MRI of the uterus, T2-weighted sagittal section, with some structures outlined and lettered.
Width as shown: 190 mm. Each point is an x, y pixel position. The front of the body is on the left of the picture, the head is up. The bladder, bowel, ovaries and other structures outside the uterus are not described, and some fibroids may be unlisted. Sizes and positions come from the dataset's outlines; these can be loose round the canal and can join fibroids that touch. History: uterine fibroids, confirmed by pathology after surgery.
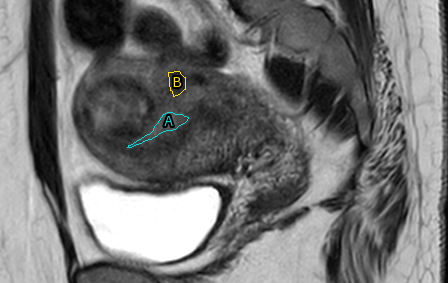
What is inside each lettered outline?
A: endometrial canal
B: fibroid 2
The plane lies through the body of the uterus and its endometrium. Three fibroids are recorded on this image. Fibroid 1 at (118, 111): 3.2 x 3.1 cm, submucosal, in the posterior fundus, T2 isointense to the myometrium. Fibroid 2 at (176, 79): 1.1 x 0.9 cm, in the posterior body, T2 hypointense to the myometrium. Fibroid 3 at (197, 79): 7 x 5 mm, intramural, in the posterior body.